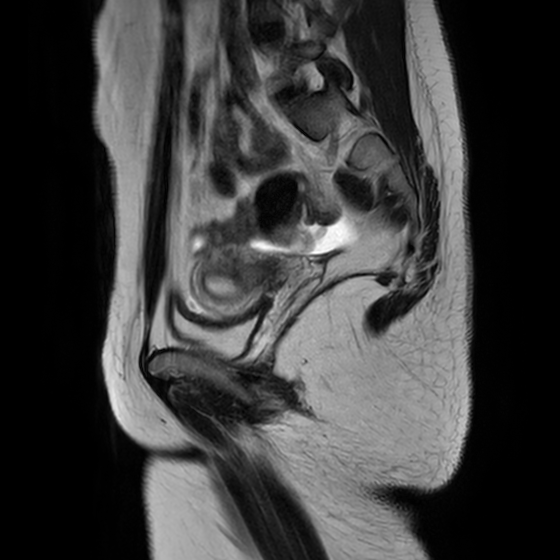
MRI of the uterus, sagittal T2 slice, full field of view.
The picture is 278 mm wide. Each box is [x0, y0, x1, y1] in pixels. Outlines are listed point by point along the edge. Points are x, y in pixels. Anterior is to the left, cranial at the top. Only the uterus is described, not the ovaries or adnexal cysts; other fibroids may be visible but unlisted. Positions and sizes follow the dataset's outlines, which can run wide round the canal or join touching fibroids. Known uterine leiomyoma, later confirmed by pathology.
The slice passes through the body of the uterus and its endometrium.
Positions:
- Uterus with any fibroids: box [194, 245, 287, 313]
- Endometrial canal: box [204, 273, 239, 296]